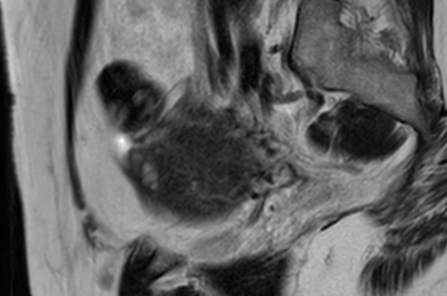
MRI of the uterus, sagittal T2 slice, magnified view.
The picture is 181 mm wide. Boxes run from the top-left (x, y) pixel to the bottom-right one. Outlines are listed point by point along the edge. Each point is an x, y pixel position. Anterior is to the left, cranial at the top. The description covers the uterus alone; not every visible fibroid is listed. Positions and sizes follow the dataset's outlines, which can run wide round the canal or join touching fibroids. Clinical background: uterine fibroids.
The slice passes through the lateral part of the uterus, away from the endometrium.
On this image:
- Uterus: outline 188,126 225,128 256,158 255,189 222,223 162,222 144,207 133,187 129,151